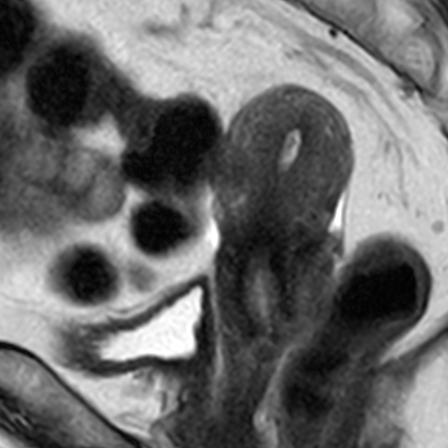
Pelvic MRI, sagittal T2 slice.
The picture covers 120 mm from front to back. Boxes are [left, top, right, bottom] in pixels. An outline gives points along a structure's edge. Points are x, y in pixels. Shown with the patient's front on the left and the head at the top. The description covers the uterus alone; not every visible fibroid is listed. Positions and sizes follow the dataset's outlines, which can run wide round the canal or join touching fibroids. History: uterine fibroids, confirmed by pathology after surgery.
Findings: Level: through the endocervical canal and the edge of the endometrial canal. A 16 x 11 mm leiomyoma is seen. It is larger on neighboring slices. It is T2 isointense to the myometrium.
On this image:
- Whole uterus: box [211, 89, 349, 351]
- Endocervical canal: box [246, 254, 279, 336]
- Endometrium: box [280, 130, 299, 171]
- Leiomyoma: box [211, 146, 251, 201]
Impression: Uterine leiomyoma, 16 x 11 mm in this plane.